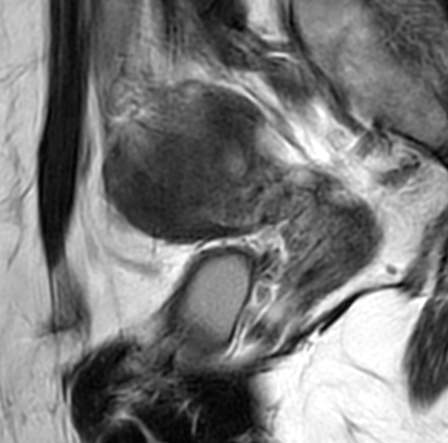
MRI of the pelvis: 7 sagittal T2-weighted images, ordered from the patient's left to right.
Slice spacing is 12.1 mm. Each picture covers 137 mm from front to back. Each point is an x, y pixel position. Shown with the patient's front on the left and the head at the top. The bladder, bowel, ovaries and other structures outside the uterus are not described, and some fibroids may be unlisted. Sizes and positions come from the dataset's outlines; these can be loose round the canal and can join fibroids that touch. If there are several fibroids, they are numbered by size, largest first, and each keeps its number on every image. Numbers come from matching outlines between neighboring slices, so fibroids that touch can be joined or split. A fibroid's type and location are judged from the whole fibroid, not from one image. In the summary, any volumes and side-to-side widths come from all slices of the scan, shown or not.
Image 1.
This image runs through the left lateral part of the uterus, away from the endometrium. Points: myometrium (191, 162).
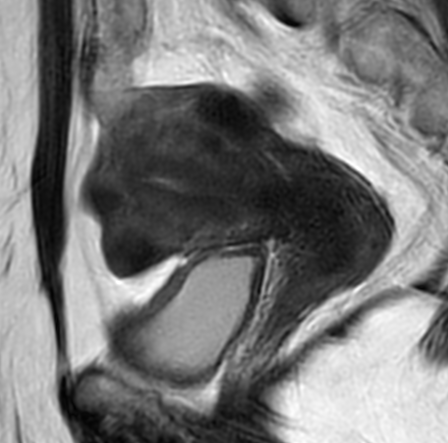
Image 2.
The slice passes through the edge of the endometrial canal. This slice shows at least three fibroids. Fibroid 2: 20 x 12 mm, intramural/subserosal, in the posterior body, T2 hypointense to the myometrium. Fibroid 4: 17 x 13 mm, intramural/subserosal, in the anterior fundus, T2 hypointense to the myometrium. Fibroid 6: 9 x 8 mm, intramural/subserosal, at the anterior fundus. Points: myometrium (321, 219), endometrium (171, 183), fibroid 2 (224, 109), fibroid 4 (132, 254), fibroid 6 (104, 200).
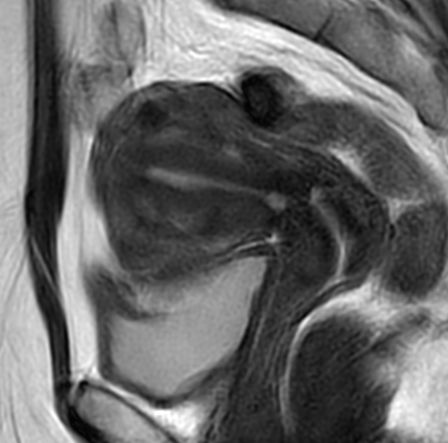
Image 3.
Level: along the endocervical canal and up the endometrial canal. One fibroid is recorded on this image. Fibroid 7: 8 x 8 mm, intramural, in the posterior fundus. Points: myometrium (153, 226), endometrium (171, 177), endocervical canal (317, 198), fibroid 7 (151, 113).
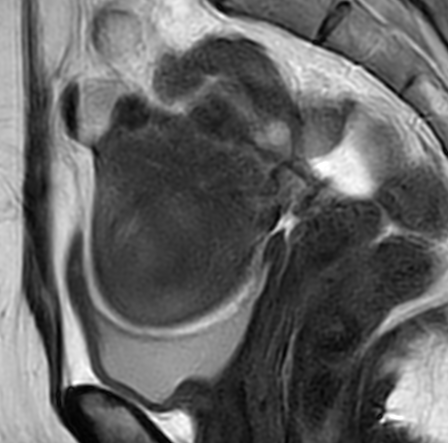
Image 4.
Level: through the edge of the endometrial canal. Three fibroids are recorded on this image. Fibroid 1: 48 x 40 mm, subserosal, off the right lateral body. Fibroid 3: 18 x 12 mm, intramural/subserosal, in the posterior uterine body. Fibroid 5: 11 x 10 mm, subserosal, off the fundus, T2 hypointense to the myometrium. Points: myometrium (254, 182), endometrium (155, 163), fibroid 1 (171, 255), fibroid 3 (220, 122), fibroid 5 (132, 113).
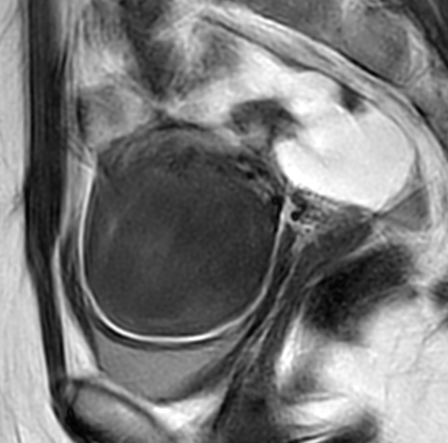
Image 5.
The slice passes through the right lateral part of the uterus, away from the endometrium. One fibroid is recorded on this image. Fibroid 1: 59 x 55 mm, subserosal, off the right lateral body. Points: myometrium (167, 143), fibroid 1 (171, 251).
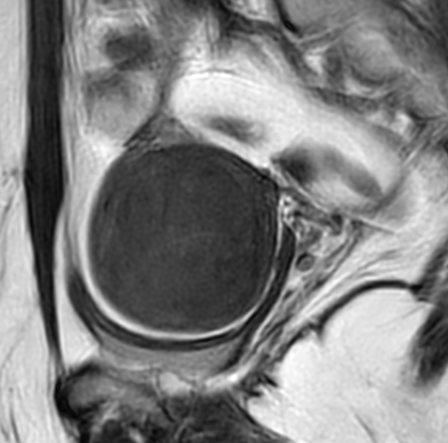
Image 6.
Level: through the right lateral part of the uterus, away from the endometrium. At least one fibroid is seen. Fibroid 1: 60 x 58 mm, subserosal, off the right lateral body. Points: myometrium (269, 189), fibroid 1 (181, 242).
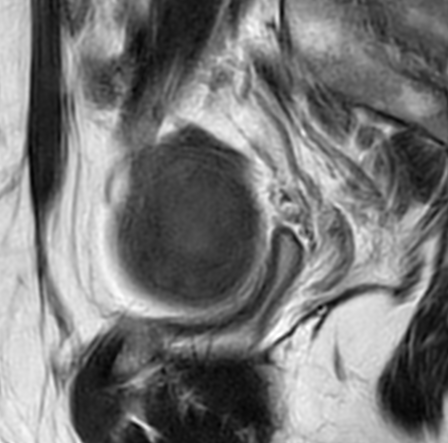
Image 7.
Level: through fibroid tissue at the edge of the uterus. One fibroid is recorded on this image. Fibroid 1: 52 x 49 mm, subserosal, off the right lateral body. Points: fibroid 1 (186, 232).
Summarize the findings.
The uterus measures 95 x 62 mm on its largest sagittal section. There are at least seven fibroids. Fibroid 1, the largest (image 6): 60 x 58 mm, subserosal, off the right lateral body. Fibroid 2 (image 2): 20 x 12 mm, intramural/subserosal, in the posterior uterine body, T2 hypointense to the myometrium. Fibroid 3 (image 4): 18 x 12 mm, intramural/subserosal, in the posterior uterine body.